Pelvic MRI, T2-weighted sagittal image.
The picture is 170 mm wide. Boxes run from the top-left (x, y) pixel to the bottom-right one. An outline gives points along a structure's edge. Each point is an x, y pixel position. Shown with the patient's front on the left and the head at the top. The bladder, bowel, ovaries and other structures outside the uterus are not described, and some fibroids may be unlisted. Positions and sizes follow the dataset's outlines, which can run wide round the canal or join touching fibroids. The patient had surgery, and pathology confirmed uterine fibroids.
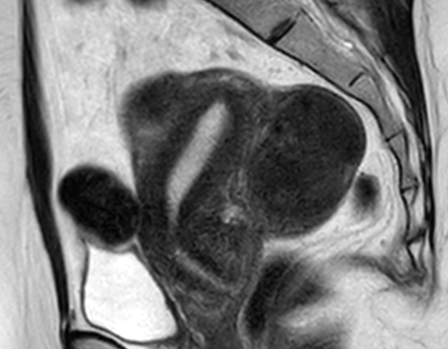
The plane lies along the endocervical canal and up the endometrial canal. Size of the uterus in this plane: 98 x 88 mm, fibroids included. This slice shows at least two fibroids. Fibroid 1 at (311, 143): 50 x 44 mm, intramural/subserosal, in the posterior body and fundus. Fibroid 2 at (154, 102): 22 x 15 mm, intramural, high in the anterior body, near the fundus. Both are hypointense to the myometrium on T2. Endometrial thickness is about 9 mm here.